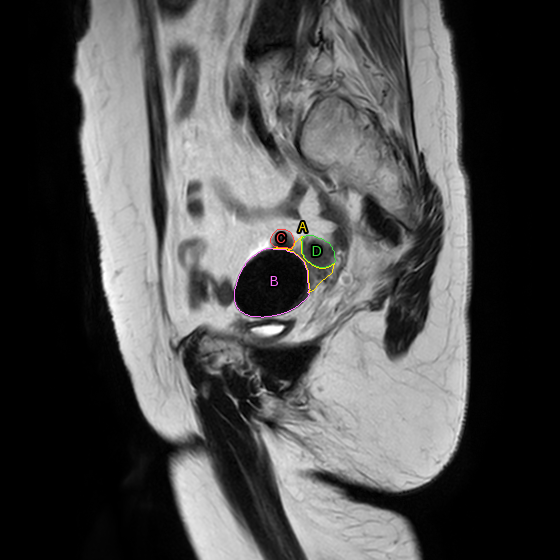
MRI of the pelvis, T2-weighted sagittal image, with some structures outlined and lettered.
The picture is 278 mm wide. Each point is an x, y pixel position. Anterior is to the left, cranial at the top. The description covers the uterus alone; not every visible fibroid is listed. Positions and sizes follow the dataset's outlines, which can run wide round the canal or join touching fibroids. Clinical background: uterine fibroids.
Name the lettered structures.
A: myometrium
B: fibroid 1
C: fibroid 3
D: fibroid 2
This image runs through the lateral part of the uterus. Three fibroids are recorded on this image. Fibroid 1 at (274, 281): 4.1 x 3.4 cm, T2 hypointense to the myometrium. Fibroid 2 at (317, 251): 2.1 x 1.4 cm, intramural/subserosal, heterogeneous T2 signal. Fibroid 3 at (281, 238): 1.3 x 1.0 cm.